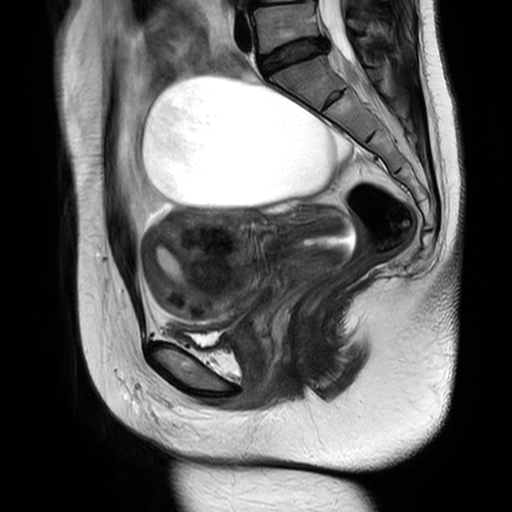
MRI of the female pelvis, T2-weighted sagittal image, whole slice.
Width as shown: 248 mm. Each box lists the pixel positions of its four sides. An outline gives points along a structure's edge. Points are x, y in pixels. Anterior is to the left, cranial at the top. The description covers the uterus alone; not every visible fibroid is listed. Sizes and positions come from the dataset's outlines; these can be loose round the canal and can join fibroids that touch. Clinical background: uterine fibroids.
Findings: The plane lies along the endocervical canal and up the endometrial canal. The uterus lies anteverted. In this plane the uterus measures 101 x 55 mm, fibroids included. At least four fibroids are seen. Fibroid 1 at (212, 275): 36 x 31 mm, T2 hypointense to the myometrium. Fibroid 2 at (177, 299): 10 x 10 mm, intramural, in the anterior uterine body, T2 hypointense to the myometrium. Fibroid 3 at (197, 310): 8 x 7 mm, intramural, in the anterior uterine body. Fibroid 4 at (208, 304): 5 x 4 mm, intramural, in the anterior uterine body. There is a nabothian cyst of 5 mm.
Impression: Uterine fibroids; the largest on this image measures 36 x 31 mm.